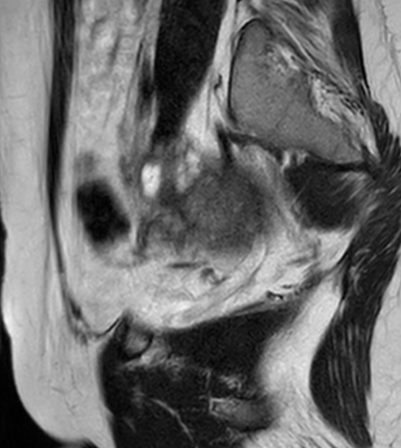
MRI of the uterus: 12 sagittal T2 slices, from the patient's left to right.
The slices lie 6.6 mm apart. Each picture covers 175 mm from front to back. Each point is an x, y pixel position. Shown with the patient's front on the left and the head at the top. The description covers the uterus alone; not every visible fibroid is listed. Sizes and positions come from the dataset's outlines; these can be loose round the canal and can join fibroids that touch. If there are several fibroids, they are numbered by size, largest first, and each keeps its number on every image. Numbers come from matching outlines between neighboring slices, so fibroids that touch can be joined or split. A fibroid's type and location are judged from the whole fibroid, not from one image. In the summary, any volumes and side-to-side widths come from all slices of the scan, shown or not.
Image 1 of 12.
The slice passes through the left lateral part of the uterus.
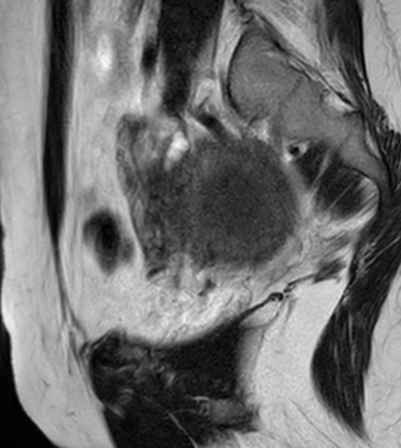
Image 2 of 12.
Level: through the left lateral part of the uterus, away from the endometrium. One fibroid is recorded on this image. Fibroid 1 at (234, 198): 2.9 x 2.2 cm, in the posterior uterine body.
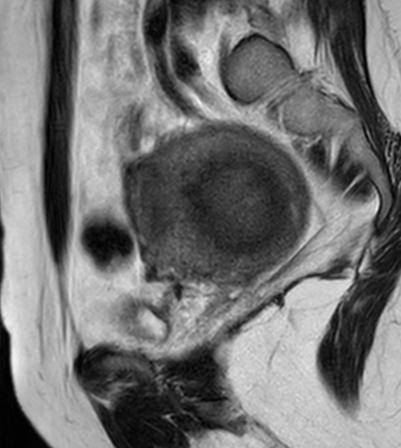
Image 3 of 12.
The slice passes through the left lateral part of the uterus, away from the endometrium. One fibroid is recorded on this image. Fibroid 1 at (241, 200): 4.3 x 3.8 cm, intramural, in the posterior body. This slice cuts fibroid 1 off-center.
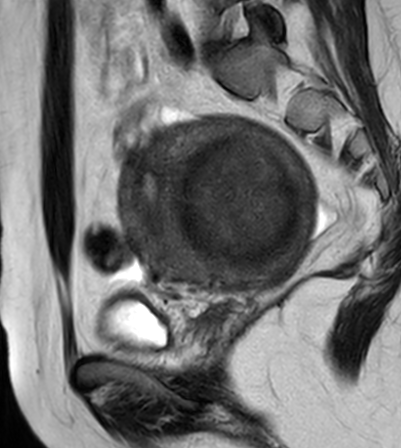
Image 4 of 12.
Level: through the endometrial canal. One fibroid is recorded on this image. Fibroid 1 at (239, 204): 5.7 x 5.2 cm, intramural, in the posterior body.
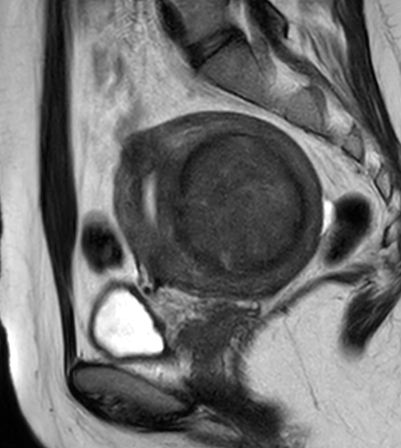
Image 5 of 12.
This image runs through the endometrial canal. This slice shows at least two fibroids. Fibroid 1 at (240, 207): 6.2 x 6.0 cm, intramural, in the posterior uterine body, T2 isointense to the myometrium. Fibroid 2 at (135, 155): 1.9 x 1.4 cm, intramural/subserosal, at the anterior fundus, T2 hypointense to the myometrium.
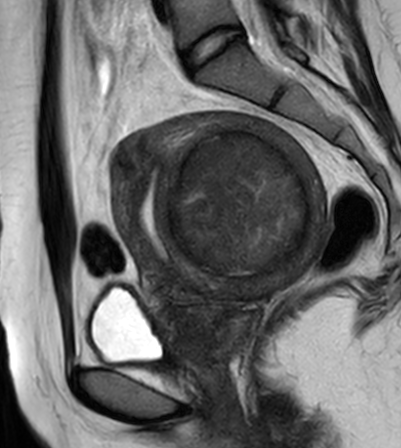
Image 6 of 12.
Level: through the body of the uterus and its endometrium. Two fibroids are recorded on this image. Fibroid 1 at (236, 206): 6.7 x 6.0 cm, intramural, in the posterior body, T2 isointense to the myometrium. Fibroid 2 at (121, 164): 1.7 x 1.2 cm, intramural/subserosal, at the anterior fundus.
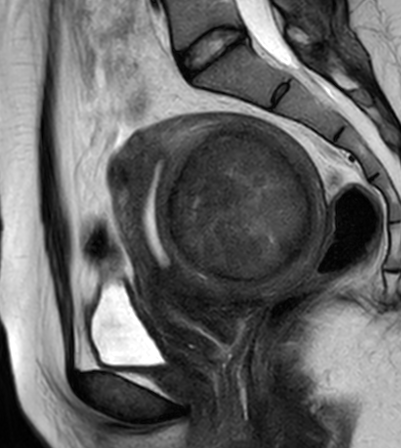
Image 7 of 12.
Level: along the endocervical canal and up the endometrial canal. The uterus is 10.9 x 9.7 cm on this image, fibroids included. This slice shows at least two fibroids. Fibroid 1 at (241, 212): 6.7 x 6.1 cm, intramural, in the posterior uterine body, T2 isointense to the myometrium. Fibroid 2 at (117, 177): 1.5 x 1.0 cm, intramural/subserosal, at the anterior fundus. Endometrial thickness is about 5 mm here.
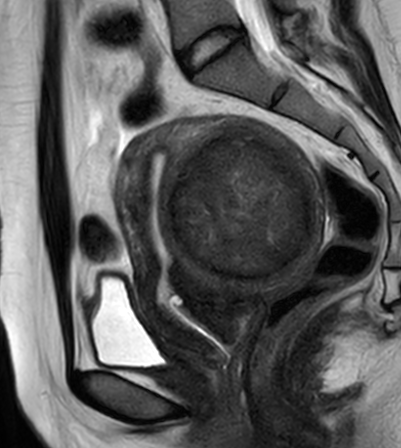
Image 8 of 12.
This image runs through the endometrial and endocervical canals. One fibroid is recorded on this image. Fibroid 1 at (241, 207): 6.3 x 6.2 cm, intramural, in the posterior uterine body, T2 isointense to the myometrium.
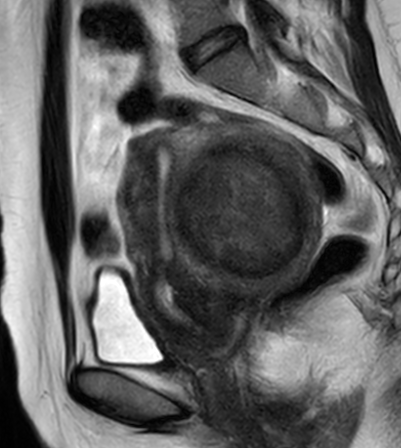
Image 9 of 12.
This image runs through the endometrial canal. One fibroid is recorded on this image. Fibroid 1 at (241, 210): 6.0 x 5.7 cm, intramural, in the posterior body, T2 isointense to the myometrium. Endometrial thickness is about 4 mm here.
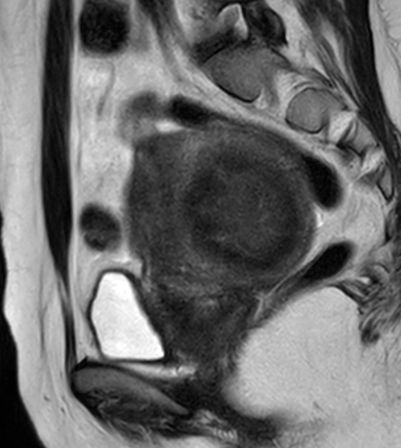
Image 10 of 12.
The plane lies through the right lateral part of the uterus. One fibroid is recorded on this image. Fibroid 1 at (245, 209): 5.6 x 4.9 cm, intramural, in the posterior uterine body.
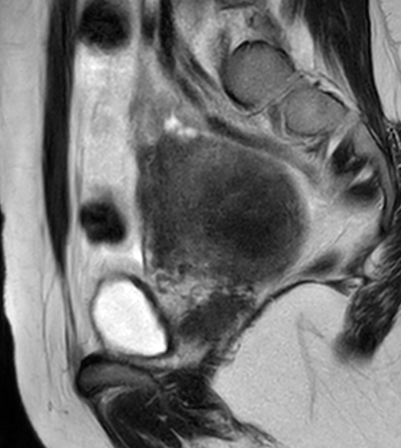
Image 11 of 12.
The slice passes through the right lateral part of the uterus. One fibroid is recorded on this image. Fibroid 1 at (250, 223): 3.8 x 3.0 cm, in the posterior body. This slice cuts fibroid 1 off-center.
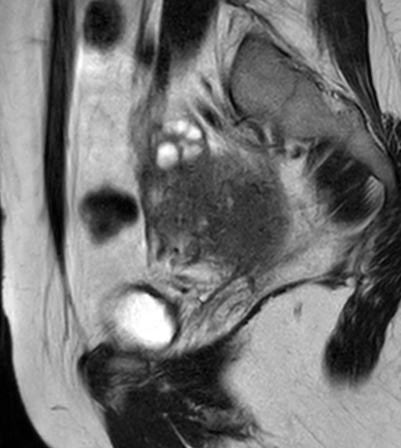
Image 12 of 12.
This image runs through the right lateral part of the uterus, away from the endometrium.
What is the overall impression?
- Uterine size with any fibroids: about 10.9 x 9.7 x 7.9 cm, 390 mL.
- At least two fibroids are recorded.
- Fibroid 1, the largest (image 7): 6.7 x 6.1 x 6.6 cm, intramural, in the posterior body, T2 isointense to the myometrium.
- Fibroid 2 (image 5): 1.9 x 1.4 cm, intramural/subserosal, at the anterior fundus, T2 hypointense to the myometrium.
- Total fibroid volume is about 143 mL.
- Pathology after surgery confirmed uterine fibroids.